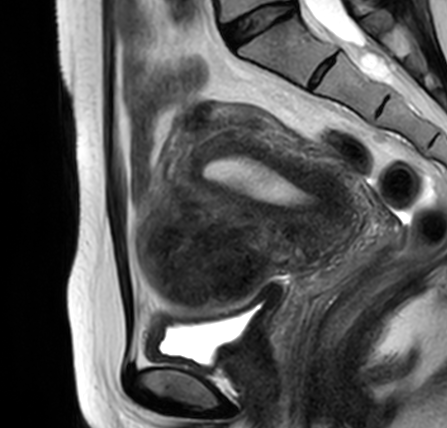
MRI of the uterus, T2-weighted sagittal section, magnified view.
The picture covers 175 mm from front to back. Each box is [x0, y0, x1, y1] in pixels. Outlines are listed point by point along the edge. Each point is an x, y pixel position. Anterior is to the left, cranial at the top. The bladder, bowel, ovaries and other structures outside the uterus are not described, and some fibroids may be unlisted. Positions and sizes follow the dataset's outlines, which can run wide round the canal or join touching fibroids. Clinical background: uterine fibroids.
This image runs through the endometrial canal. At least three leiomyomas are seen. Leiomyoma 1: 5.2 x 3.8 cm, in the anterior uterine body, T2 hypointense to the myometrium. Leiomyoma 2: 2.5 x 1.8 cm, intramural, at the anterior isthmus. Leiomyoma 3: 1.8 x 1.0 cm, intramural/subserosal, at the posterior fundus. The endometrium is about 12 mm thick on this image.
[{"name": "uterus", "at": "outline 203,102 260,108 299,137 332,148 390,218 393,235 356,268 316,289 293,290 292,280 279,275 228,302 183,304 159,293 134,254 138,218 176,114"}, {"name": "endometrial canal", "at": "outline 237,157 254,160 317,199 309,204 283,207 246,195 221,180 204,175 207,166 212,162"}, {"name": "leiomyoma 1", "at": "outline 180,208 205,212 257,245 262,273 252,290 235,301 183,304 150,284 134,254 136,235 150,216"}, {"name": "leiomyoma 2", "at": "outline 307,217 323,219 331,227 332,245 328,250 321,256 314,257 284,257 278,255 274,245 280,227 292,221"}, {"name": "leiomyoma 3", "at": "outline 203,102 213,102 217,105 218,109 213,119 203,126 181,128 175,121 176,114 180,110"}]